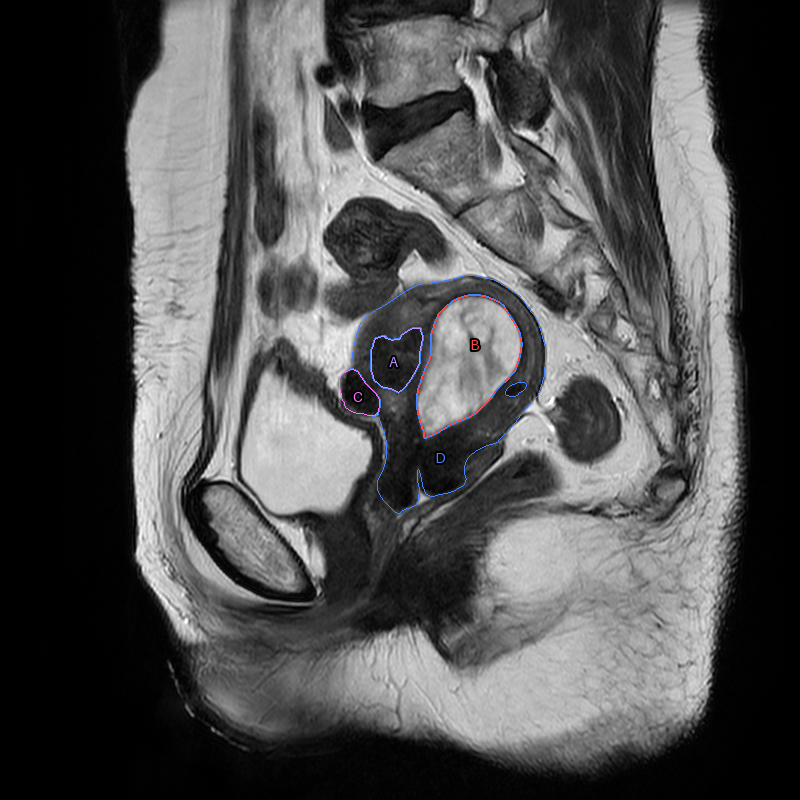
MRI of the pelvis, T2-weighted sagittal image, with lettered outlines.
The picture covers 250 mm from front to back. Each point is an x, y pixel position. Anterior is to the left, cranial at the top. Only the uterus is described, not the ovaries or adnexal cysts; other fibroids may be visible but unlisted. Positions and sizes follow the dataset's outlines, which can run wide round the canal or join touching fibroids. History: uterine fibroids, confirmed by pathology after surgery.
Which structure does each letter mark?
A: myoma 1
B: endometrial and endocervical canal
C: myoma 2
D: myometrium and cervical stroma
The slice passes along the endocervical canal and up the endometrial canal. At least three myomas are seen. Myoma 1 at (394, 362): 22 x 17 mm, low in the anterior body, near the isthmus, T2 hypointense to the myometrium. Myoma 2 at (358, 397): 17 x 10 mm, intramural/subserosal, in the anterior isthmus, T2 hypointense to the myometrium. Myoma 3 at (513, 390): 7 x 4 mm, low in the posterior body, near the isthmus.